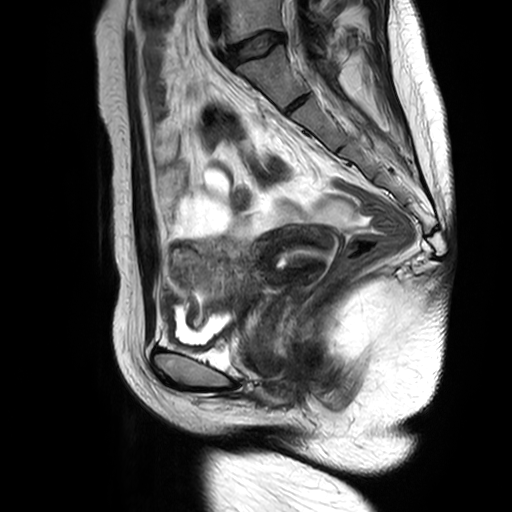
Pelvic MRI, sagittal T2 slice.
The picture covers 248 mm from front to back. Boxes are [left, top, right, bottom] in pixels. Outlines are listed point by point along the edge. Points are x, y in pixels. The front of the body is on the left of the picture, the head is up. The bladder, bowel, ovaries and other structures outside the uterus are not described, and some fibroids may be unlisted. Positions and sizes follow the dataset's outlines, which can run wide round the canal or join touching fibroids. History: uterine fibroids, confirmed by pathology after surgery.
The plane lies through the cervix and its canal but beside the endometrium. A 6 mm nabothian cyst is seen.
The uterus with any fibroids is seen at box [167, 225, 334, 294].
The endocervical canal is seen at box [273, 246, 332, 268].
The nabothian cyst occupies box [276, 256, 287, 267].